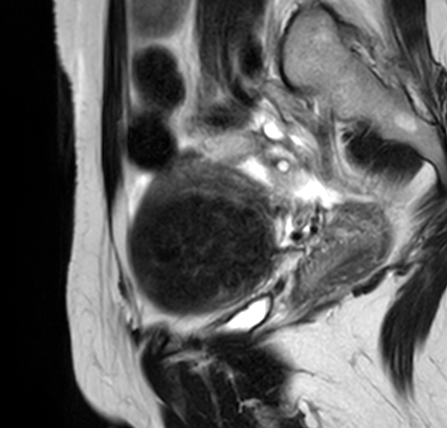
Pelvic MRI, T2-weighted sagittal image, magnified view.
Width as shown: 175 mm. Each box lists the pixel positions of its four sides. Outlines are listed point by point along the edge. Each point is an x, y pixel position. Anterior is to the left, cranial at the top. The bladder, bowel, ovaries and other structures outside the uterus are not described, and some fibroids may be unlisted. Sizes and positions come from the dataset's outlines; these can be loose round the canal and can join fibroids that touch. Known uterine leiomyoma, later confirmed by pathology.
Level: through the lateral part of the uterus, away from the endometrium. There is a 59 x 50 mm fibroid. It is hypointense to the myometrium on T2.
[{"name": "uterus (part 1)", "at": "box left=127, top=152, right=296, bottom=312"}, {"name": "uterus (part 2)", "at": "outline (370, 221) (383, 223) (388, 232) (385, 246) (375, 260) (332, 281) (307, 301) (294, 303) (293, 285) (298, 265) (331, 241)"}, {"name": "fibroid", "at": "box left=127, top=194, right=273, bottom=312"}]